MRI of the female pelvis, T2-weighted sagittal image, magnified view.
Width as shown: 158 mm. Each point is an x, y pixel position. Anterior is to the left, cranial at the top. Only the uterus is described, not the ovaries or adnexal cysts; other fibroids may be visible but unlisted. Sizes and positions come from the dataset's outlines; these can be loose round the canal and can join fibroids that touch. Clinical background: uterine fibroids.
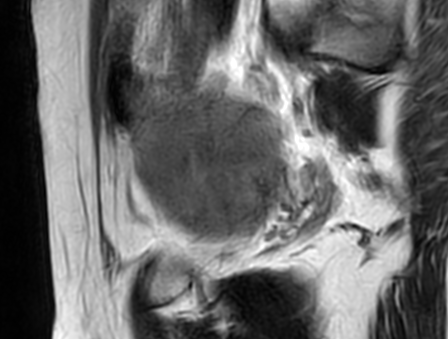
Level: through the lateral part of the uterus, away from the endometrium.
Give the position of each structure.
The myometrium is seen at (214, 163).